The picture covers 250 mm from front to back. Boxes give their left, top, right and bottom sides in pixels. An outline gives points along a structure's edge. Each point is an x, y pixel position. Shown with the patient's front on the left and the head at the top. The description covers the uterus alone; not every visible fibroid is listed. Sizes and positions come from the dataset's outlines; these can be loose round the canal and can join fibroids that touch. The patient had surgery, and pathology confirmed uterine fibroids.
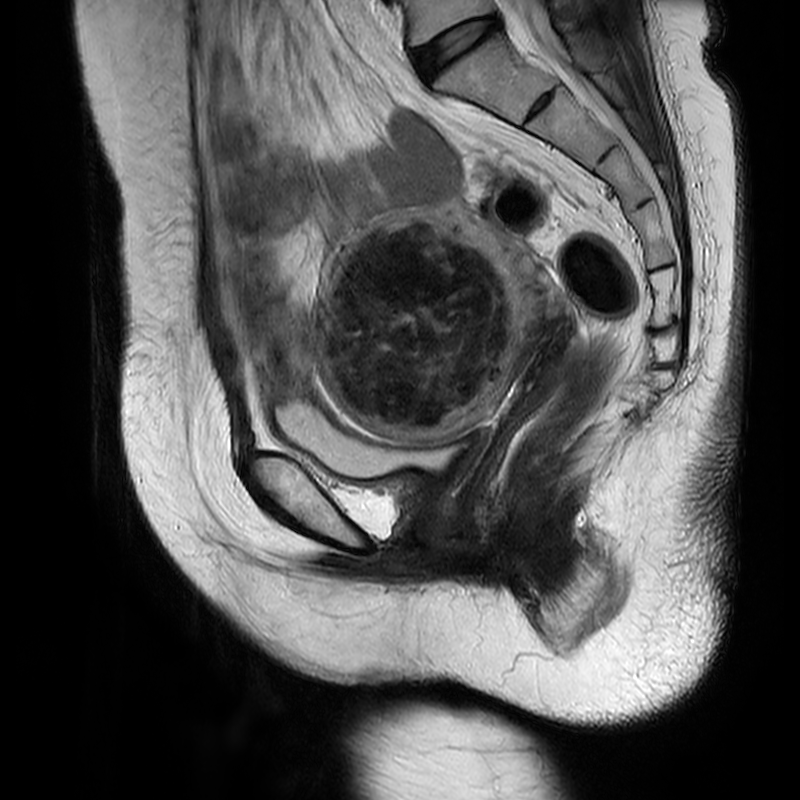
MRI of the pelvis, sagittal T2-weighted image, whole slice.
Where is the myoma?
Box left=327, top=225, right=511, bottom=427.
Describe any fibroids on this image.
There is a 6.5 x 6.0 cm myoma. On T2 it is hypointense relative to the myometrium.
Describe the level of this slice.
The plane lies through the lateral part of the uterus, away from the endometrium.